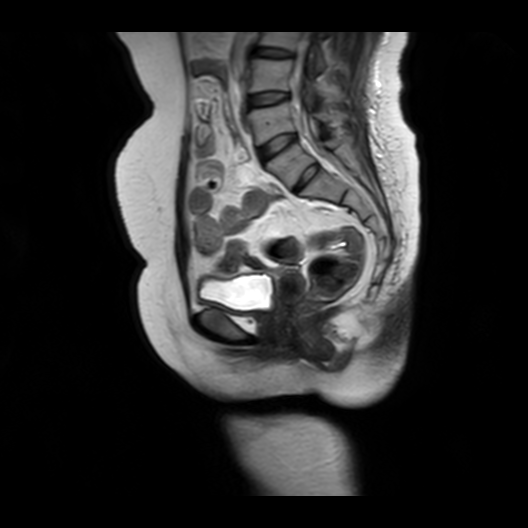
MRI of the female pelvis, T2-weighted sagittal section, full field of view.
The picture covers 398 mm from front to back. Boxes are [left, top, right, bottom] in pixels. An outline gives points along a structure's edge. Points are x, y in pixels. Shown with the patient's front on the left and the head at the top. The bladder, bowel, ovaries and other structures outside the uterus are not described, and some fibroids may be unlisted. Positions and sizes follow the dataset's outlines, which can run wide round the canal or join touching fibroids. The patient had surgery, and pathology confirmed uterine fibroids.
The slice passes through the lateral part of the uterus, away from the endometrium.
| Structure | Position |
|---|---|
| uterus with any fibroids | box [280, 271, 304, 300] |